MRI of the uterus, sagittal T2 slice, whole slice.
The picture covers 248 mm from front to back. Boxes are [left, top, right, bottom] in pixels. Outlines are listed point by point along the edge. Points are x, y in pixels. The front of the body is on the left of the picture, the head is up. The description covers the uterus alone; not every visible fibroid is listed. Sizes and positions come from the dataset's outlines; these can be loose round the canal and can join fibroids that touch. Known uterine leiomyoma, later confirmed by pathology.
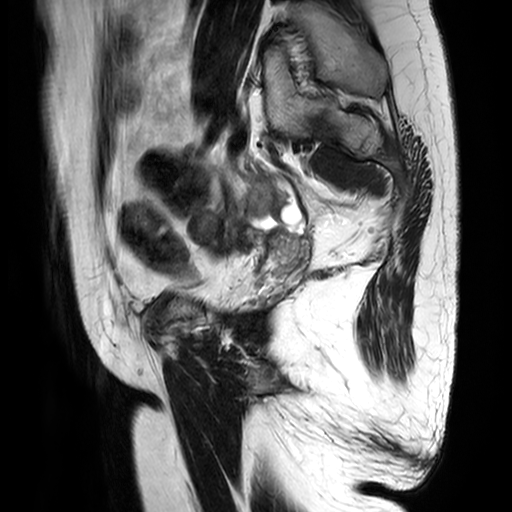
Level: through the lateral part of the uterus.
Uterus: outline 202,210 211,210 223,219 223,235 230,245 230,252 215,254 191,242 186,233 188,222.